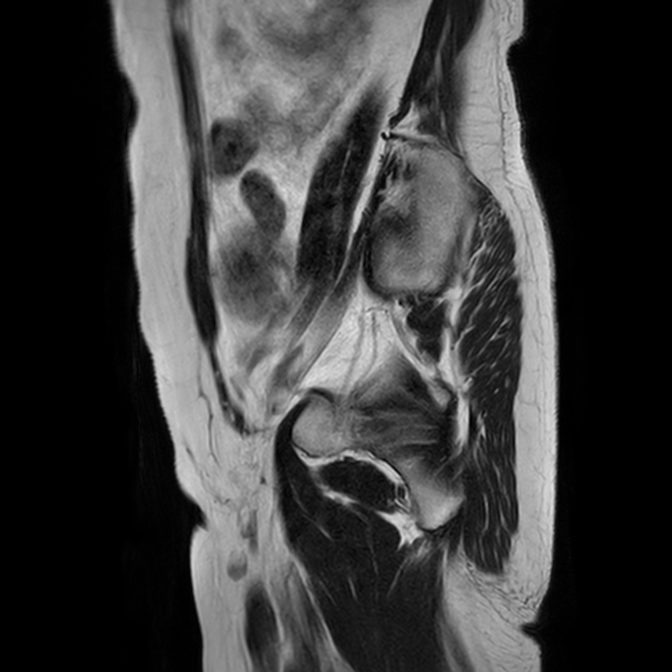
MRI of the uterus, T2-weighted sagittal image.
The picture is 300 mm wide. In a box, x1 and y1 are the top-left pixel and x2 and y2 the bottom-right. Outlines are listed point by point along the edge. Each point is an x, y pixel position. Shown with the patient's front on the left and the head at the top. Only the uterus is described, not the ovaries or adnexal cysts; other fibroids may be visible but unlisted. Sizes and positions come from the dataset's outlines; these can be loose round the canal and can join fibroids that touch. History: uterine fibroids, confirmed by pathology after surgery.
Level: through a fibroid, away from the endometrium. A 4.3 x 3.4 cm myoma is seen. It is larger on neighboring slices. It is heterogeneous on T2, with areas of lower and higher signal.
The myoma is seen at outline 249,226 288,242 294,278 284,306 259,320 244,319 221,295 223,248 235,230.